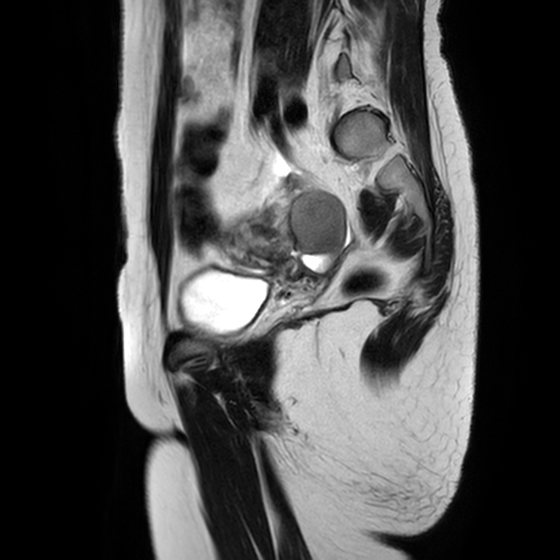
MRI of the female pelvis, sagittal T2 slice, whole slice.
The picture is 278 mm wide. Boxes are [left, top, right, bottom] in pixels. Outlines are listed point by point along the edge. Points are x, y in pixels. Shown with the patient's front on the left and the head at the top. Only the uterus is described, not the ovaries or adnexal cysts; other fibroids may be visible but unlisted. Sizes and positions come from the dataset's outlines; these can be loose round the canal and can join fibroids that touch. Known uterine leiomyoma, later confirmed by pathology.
The plane lies through the lateral part of the uterus.
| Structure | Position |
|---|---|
| whole uterus | outline 273,207 285,214 292,243 289,256 274,265 255,269 234,262 221,246 225,225 239,217 |